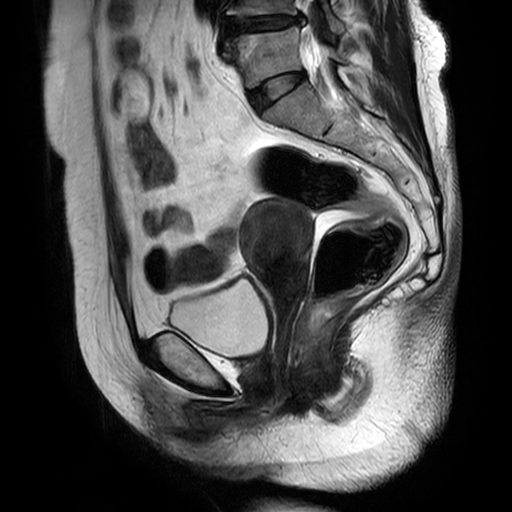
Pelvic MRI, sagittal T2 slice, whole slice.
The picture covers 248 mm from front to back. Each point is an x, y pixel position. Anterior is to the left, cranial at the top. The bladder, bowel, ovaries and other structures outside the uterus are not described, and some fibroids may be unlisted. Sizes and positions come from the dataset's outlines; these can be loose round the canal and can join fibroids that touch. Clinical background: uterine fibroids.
This image runs through the isthmus, with most of the endometrium out of plane.
Myometrium: (285, 226).
The canal at the isthmus is seen at (272, 249).